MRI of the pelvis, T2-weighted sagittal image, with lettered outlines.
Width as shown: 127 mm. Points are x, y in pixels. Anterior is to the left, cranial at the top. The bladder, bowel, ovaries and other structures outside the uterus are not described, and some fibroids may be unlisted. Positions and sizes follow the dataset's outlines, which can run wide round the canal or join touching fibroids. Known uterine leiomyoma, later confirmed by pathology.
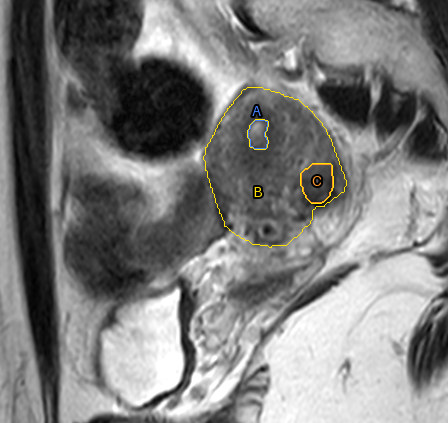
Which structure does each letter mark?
A: endometrial canal
B: myometrium
C: fibroid
The slice passes through the edge of the endometrial canal. A 12 x 10 mm intramural fibroid is seen in the posterior body just above the isthmus at (317, 182). It is T2 hypointense to the myometrium.